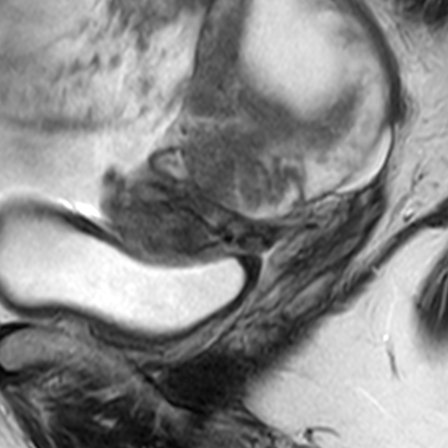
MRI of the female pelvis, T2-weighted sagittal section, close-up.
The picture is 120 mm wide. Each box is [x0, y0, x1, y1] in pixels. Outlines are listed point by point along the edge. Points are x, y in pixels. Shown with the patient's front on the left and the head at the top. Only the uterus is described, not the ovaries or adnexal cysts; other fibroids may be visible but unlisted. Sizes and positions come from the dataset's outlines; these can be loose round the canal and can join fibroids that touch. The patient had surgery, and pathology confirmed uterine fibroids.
The slice passes through the lateral part of the uterus.
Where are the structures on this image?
The uterus with any fibroids is seen at box [105, 184, 225, 259].